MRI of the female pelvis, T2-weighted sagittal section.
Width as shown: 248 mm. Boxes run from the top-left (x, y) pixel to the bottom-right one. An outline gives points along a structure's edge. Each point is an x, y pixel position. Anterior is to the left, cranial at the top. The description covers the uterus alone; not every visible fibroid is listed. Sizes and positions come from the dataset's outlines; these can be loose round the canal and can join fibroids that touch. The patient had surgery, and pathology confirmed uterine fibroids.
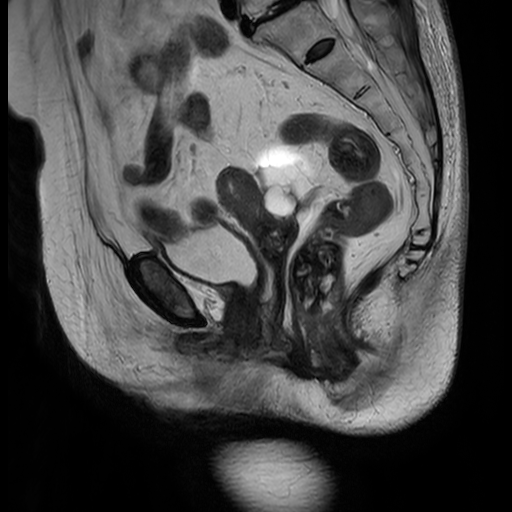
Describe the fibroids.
A 3 x 3 mm fibroid is seen at (238, 175).
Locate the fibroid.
Box (236, 173) to (241, 177).
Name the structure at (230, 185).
Endometrial canal.
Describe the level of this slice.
The plane lies through the edge of the endometrial canal.